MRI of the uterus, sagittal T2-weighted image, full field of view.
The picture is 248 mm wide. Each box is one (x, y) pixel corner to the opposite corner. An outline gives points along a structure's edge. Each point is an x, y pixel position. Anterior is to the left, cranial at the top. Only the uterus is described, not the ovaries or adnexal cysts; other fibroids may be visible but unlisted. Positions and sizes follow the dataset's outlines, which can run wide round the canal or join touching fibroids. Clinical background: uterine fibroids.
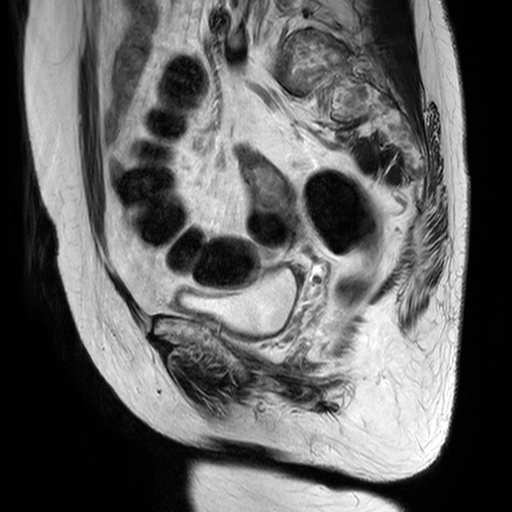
The plane lies through the lateral part of the uterus, away from the endometrium. There is a 23 x 17 mm fibroid. It is T2 hypointense to the myometrium.
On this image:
- Uterus: outline 257,162 273,167 292,188 293,209 303,226 302,237 295,242 289,239 282,246 271,248 253,239 247,232 245,219 248,213 241,173 248,164
- Fibroid: outline 251,213 275,213 279,215 286,226 286,242 278,248 271,248 253,239 247,232 245,222 246,217